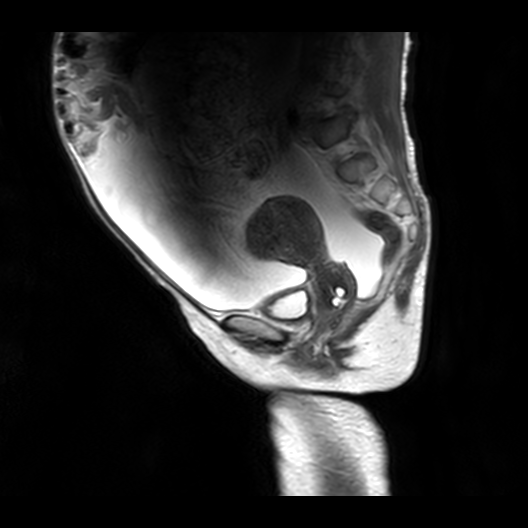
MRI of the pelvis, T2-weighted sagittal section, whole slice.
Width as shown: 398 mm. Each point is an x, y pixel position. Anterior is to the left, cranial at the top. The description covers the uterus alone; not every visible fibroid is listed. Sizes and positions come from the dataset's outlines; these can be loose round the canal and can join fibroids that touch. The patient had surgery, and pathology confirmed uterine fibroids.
The slice passes through the cervix and its canal but beside the endometrium. A 3.7 x 3.5 cm intramural/subserosal myoma is seen. It is about isointense to the myometrium on T2. There are nabothian cysts, up to 1.0 cm.
The myometrium lies at (305, 247).
The endocervical canal is seen at (330, 288).
Myoma: (265, 239).
Nabothian cyst 1: (339, 291).
Nabothian cyst 2 lies at (335, 302).